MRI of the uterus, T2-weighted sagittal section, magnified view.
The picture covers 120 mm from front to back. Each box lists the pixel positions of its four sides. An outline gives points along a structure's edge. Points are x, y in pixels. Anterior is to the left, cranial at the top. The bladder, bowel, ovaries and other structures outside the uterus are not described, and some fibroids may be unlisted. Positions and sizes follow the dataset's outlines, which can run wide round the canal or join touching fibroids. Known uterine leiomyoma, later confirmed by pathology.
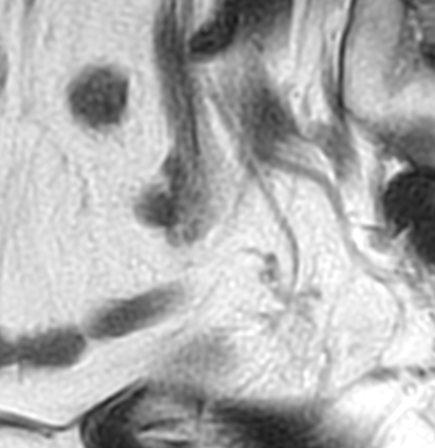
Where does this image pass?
This image runs through a fibroid, away from the endometrium.
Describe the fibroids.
A 1.1 x 1.0 cm fibroid is seen at (159, 209). This slice cuts it off-center.
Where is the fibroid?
Box left=145, top=193, right=180, bottom=223.